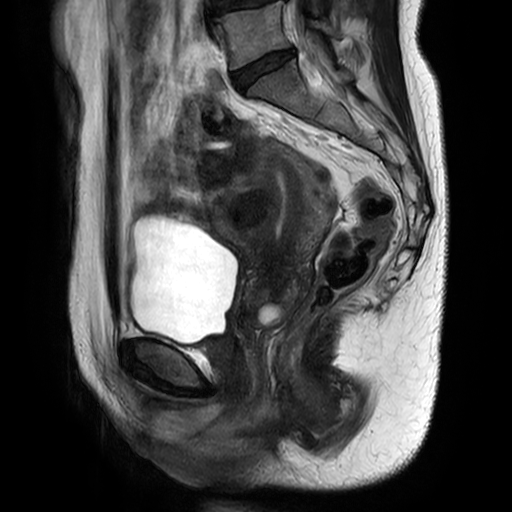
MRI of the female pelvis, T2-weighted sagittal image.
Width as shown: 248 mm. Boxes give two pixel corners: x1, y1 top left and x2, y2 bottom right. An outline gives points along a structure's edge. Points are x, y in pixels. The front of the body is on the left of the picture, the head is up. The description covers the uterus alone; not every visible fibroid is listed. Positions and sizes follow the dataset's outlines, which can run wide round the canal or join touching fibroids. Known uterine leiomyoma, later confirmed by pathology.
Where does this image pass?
The slice passes through the body of the uterus and its endometrium.
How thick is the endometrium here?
Endometrial thickness is about 3 mm here.
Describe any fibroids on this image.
At least four fibroids are seen. Fibroid 1 at (213, 171): 3.8 x 2.3 cm, at the anterior fundus, T2 hypointense to the myometrium. Fibroid 2 at (249, 209): 2.2 x 1.8 cm, intramural, in the anterior body, T2 hypointense to the myometrium. Fibroid 3 at (342, 241): 1.1 x 0.9 cm, T2 hypointense to the myometrium. Fibroid 4 at (323, 174): 8 x 7 mm, intramural/subserosal, at the posterior fundus.
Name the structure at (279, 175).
Endometrium.
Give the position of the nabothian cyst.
Box x1=258 y1=303 x2=285 y2=324.